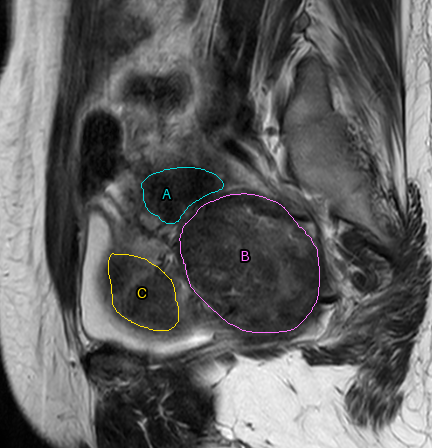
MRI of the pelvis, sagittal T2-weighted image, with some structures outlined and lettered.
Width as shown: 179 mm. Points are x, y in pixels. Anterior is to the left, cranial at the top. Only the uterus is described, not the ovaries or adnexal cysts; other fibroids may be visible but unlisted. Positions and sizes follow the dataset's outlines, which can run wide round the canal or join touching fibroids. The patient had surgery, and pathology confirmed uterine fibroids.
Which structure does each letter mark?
A: fibroid 3
B: fibroid 1
C: fibroid 2
The slice passes through the lateral part of the uterus, away from the endometrium. At least three fibroids are seen. Fibroid 1 at (244, 255): 64 x 52 mm. Fibroid 2 at (141, 292): 40 x 26 mm. Fibroid 3 at (167, 194): 35 x 23 mm. All are T2 hypointense to the myometrium.